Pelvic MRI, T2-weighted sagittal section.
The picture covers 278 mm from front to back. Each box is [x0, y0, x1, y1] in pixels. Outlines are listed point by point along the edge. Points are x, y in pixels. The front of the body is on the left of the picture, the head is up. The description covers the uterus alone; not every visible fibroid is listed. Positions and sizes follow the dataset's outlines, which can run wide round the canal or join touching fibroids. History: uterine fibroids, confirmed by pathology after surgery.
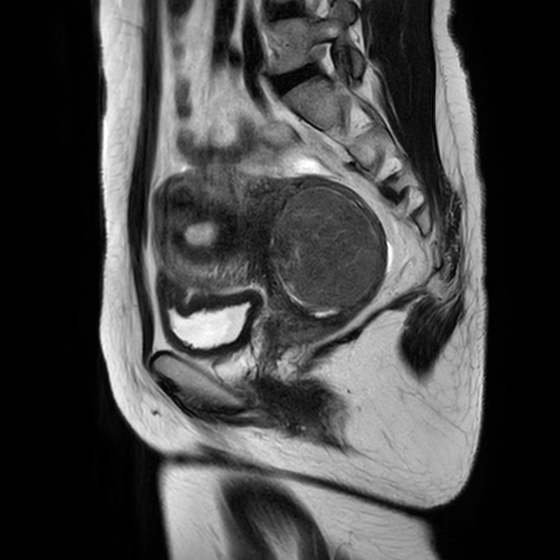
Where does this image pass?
The slice passes through the endometrial canal.
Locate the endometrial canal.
Box [183, 221, 216, 246].
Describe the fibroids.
At least two fibroids are seen. Fibroid 1 at (325, 248): 66 x 58 mm, in the posterior body. Fibroid 2 at (181, 195): 13 x 10 mm, intramural, in the posterior fundus, T2 hypointense to the myometrium.